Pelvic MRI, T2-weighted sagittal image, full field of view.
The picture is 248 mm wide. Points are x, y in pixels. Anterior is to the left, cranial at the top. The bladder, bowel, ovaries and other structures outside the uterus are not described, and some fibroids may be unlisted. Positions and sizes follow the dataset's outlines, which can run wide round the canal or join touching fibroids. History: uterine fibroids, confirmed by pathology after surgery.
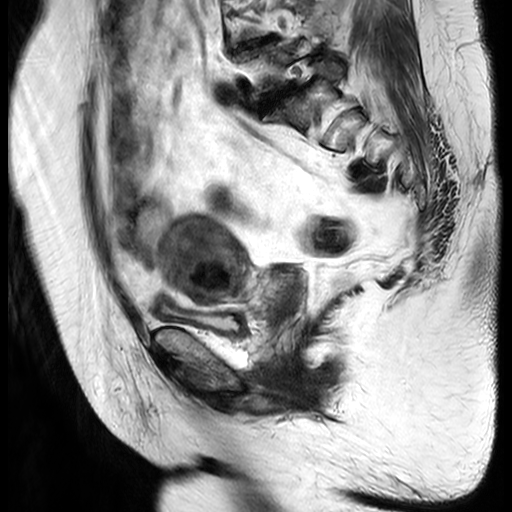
This image runs through the lateral part of the uterus, away from the endometrium. There is a 21 x 15 mm intramural fibroid at (211, 275). It is T2 hypointense to the myometrium.